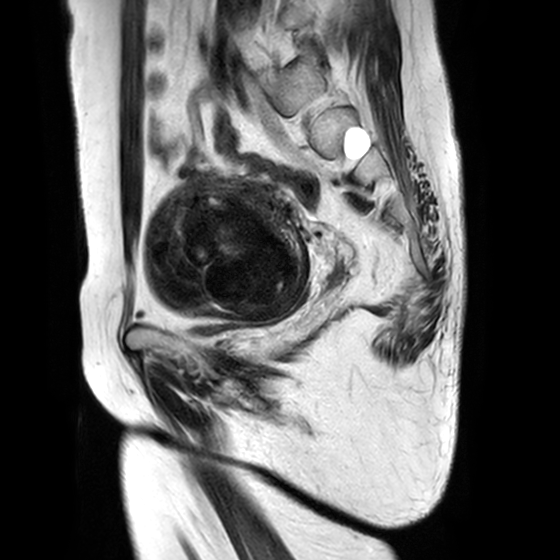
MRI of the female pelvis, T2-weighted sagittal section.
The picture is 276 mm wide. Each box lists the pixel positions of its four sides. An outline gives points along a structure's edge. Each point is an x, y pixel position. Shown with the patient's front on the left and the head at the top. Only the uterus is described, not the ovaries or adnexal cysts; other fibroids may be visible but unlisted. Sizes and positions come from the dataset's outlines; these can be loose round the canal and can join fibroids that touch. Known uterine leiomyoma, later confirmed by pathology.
Level: through the lateral part of the uterus, away from the endometrium. Two fibroids are recorded on this image. Fibroid 1: 62 x 47 mm. Fibroid 2: 38 x 22 mm, intramural. Both are hypointense to the myometrium on T2.
Structures:
- Uterus with any fibroids: box left=144, top=177, right=307, bottom=319
- Fibroid 1: box left=183, top=197, right=292, bottom=313
- Fibroid 2: box left=149, top=243, right=205, bottom=309